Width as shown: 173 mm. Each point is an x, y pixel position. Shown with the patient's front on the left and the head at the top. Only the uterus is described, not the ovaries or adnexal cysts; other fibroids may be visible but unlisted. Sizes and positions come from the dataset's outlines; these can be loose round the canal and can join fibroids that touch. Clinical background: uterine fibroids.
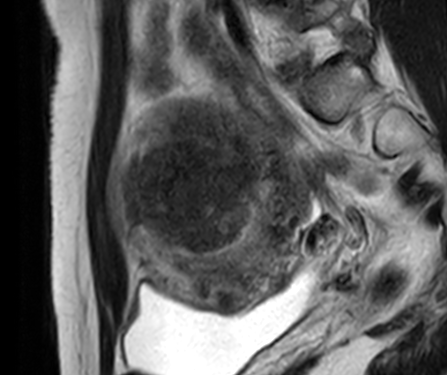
MRI of the pelvis, sagittal T2-weighted image.
The slice passes through the lateral part of the uterus. A 53 x 46 mm myoma is seen. It is T2 hypointense to the myometrium.
The myometrium lies at (259, 260).
Myoma: (188, 193).